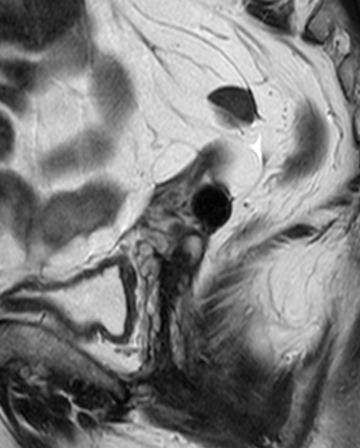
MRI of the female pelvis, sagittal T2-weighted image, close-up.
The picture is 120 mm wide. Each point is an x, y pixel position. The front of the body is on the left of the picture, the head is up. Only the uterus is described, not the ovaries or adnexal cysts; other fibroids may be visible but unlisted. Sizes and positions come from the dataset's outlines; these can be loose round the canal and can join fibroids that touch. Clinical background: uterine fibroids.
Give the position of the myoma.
(211, 204).
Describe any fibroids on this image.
There is a 16 x 14 mm myoma at (211, 204). On T2 it is hypointense relative to the myometrium.
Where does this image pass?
The slice passes through the lateral part of the uterus.